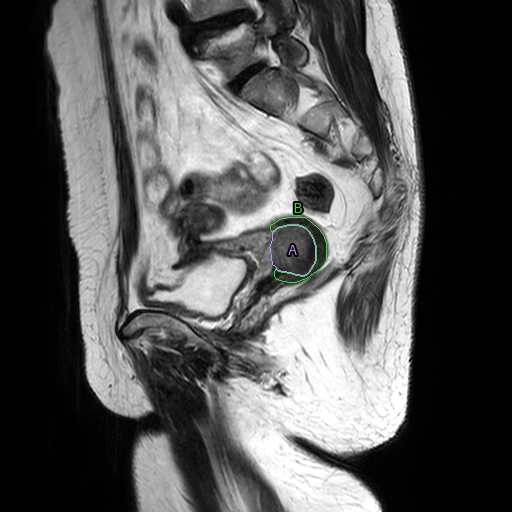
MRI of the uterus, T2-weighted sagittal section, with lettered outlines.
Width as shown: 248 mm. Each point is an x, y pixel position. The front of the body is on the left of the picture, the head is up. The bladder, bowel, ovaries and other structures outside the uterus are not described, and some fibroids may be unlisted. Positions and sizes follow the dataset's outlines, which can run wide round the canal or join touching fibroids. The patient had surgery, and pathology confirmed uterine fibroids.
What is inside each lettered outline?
A: myoma
B: myometrium
The plane lies through the lateral part of the uterus. There is a 27 x 24 mm myoma at (293, 250). It is heterogeneous on T2, with areas of lower and higher signal.